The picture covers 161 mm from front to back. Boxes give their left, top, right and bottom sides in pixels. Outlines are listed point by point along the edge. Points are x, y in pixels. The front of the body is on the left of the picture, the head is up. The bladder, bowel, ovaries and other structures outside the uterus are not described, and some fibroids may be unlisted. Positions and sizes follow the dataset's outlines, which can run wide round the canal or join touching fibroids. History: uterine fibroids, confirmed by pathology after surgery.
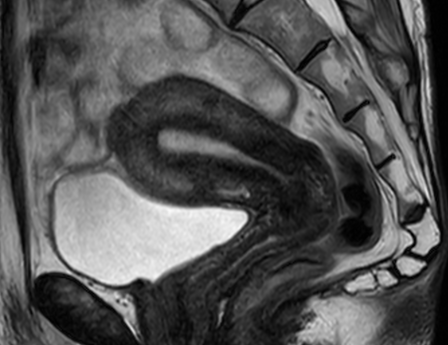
MRI of the female pelvis, T2-weighted sagittal image, cropped.
The slice passes through the endometrial canal. There is a 12 x 9 mm intramural fibroid in the anterior uterine body at (199, 177). It lies 5 mm from the endometrium. Endometrial thickness is about 8 mm here.